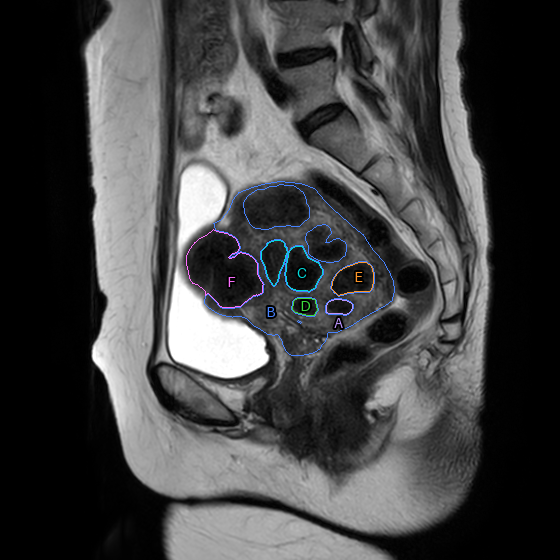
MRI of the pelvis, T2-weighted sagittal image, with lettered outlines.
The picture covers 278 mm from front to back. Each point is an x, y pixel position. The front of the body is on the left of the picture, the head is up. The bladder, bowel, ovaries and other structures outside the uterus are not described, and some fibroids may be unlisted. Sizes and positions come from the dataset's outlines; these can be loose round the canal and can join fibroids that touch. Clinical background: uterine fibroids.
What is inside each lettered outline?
A: myoma 7
B: myometrium
C: myoma 3
D: myoma 6
E: myoma 4
F: myoma 1
This image runs through the myometrium beside the endometrial canal. Seven myomas are recorded on this image. Myoma 1 at (231, 282): 4.2 x 3.4 cm, intramural/subserosal. Myoma 2 at (283, 205): 3.3 x 2.4 cm, intramural. Myoma 3 at (302, 273): 3.3 x 2.4 cm. Myoma 4 at (359, 277): 2.3 x 1.7 cm, intramural. Myoma 5 at (334, 251): 2.2 x 1.7 cm. Myoma 6 at (306, 306): 1.3 x 1.0 cm. Myoma 7 at (337, 306): 1.4 x 0.9 cm, intramural. All are T2 hypointense to the myometrium. Myoma 1 is larger on neighboring slices.